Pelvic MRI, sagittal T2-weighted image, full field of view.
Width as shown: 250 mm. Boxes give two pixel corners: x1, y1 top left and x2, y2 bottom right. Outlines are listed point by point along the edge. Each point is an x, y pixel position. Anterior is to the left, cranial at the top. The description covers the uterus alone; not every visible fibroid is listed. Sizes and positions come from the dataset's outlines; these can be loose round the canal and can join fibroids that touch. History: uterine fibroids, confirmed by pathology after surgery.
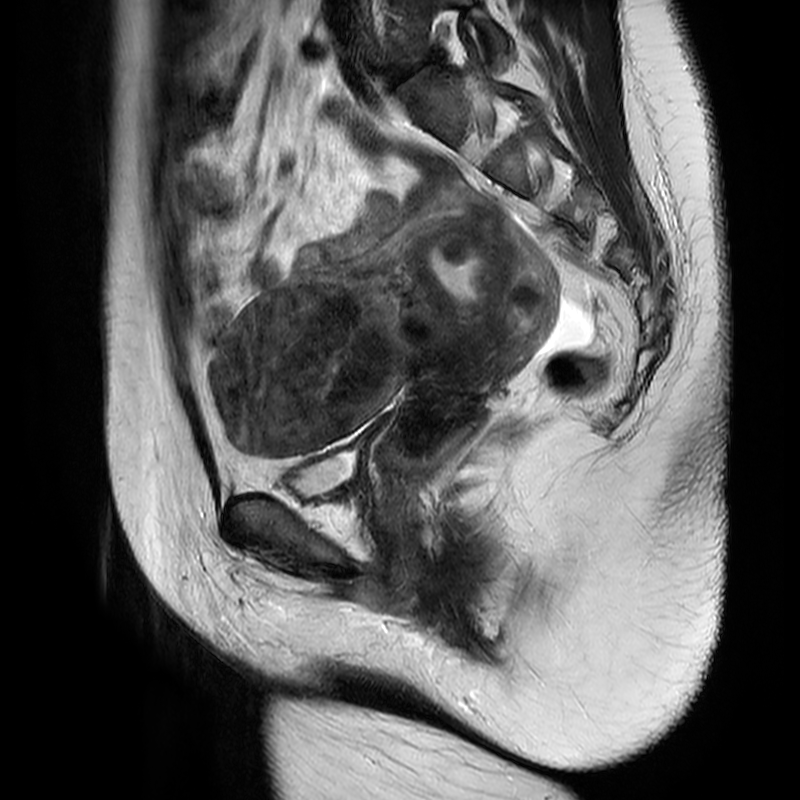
Level: through the endometrial canal. Five fibroids are recorded on this image. Fibroid 1 at (302, 366): 66 x 55 mm, subserosal, T2 isointense to the myometrium. Fibroid 2 at (497, 241): 21 x 14 mm, in the posterior fundus, T2 isointense to the myometrium. Fibroid 3 at (458, 251): 11 x 9 mm, submucosal, T2 isointense to the myometrium. Fibroid 4 at (414, 333): 11 x 10 mm, intramural, low in the anterior body, near the isthmus, T2 hypointense to the myometrium. Fibroid 5 at (527, 297): 8 x 5 mm, intramural, in the posterior body.